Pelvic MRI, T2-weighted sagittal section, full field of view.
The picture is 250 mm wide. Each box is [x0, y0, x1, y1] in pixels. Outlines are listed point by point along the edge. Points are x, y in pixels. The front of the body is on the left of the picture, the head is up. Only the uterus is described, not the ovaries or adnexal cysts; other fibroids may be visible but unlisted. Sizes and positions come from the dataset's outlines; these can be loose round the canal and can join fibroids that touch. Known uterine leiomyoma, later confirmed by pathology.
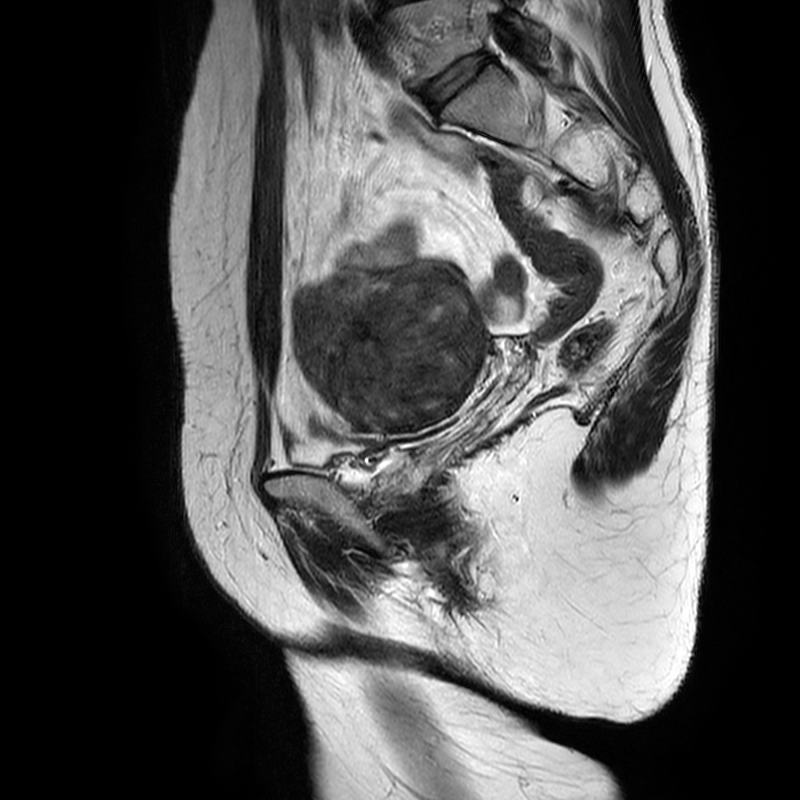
The plane lies through the lateral part of the uterus. A 58 x 41 mm fibroid is seen. It is T2 isointense to the myometrium.